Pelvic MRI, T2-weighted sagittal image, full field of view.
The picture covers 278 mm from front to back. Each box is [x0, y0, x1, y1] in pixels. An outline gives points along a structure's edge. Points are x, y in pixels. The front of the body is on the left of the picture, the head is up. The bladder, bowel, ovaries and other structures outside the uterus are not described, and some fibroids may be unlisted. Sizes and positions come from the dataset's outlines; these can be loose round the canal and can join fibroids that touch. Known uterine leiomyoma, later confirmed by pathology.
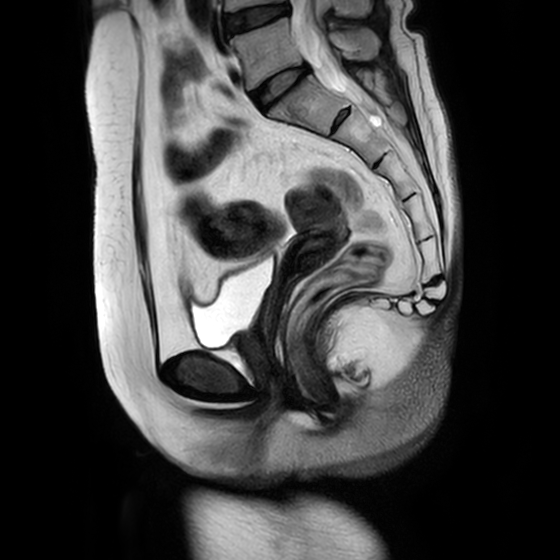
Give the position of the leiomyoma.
Box [321, 189, 332, 200].
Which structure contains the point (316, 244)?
Endocervical canal.
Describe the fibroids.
There is a 6 x 6 mm intramural/subserosal leiomyoma at (326, 194). It lies mostly within the myometrium and has a subserosal part.
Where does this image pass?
This image runs through the endocervical canal, with the endometrium out of plane.